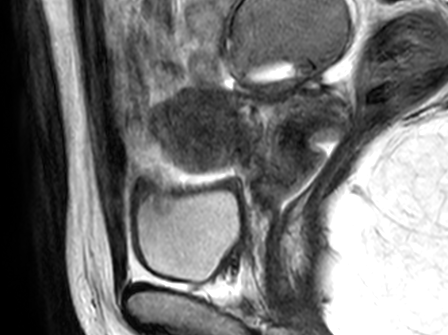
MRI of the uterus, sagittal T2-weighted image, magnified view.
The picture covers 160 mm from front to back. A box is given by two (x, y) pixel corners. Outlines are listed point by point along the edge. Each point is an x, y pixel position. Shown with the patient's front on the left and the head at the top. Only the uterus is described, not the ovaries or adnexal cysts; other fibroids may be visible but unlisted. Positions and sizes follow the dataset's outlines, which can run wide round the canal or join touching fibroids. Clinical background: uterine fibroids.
The slice passes through the cervix and its canal but beside the endometrium.
The uterus lies at outline (198, 88) (249, 98) (268, 119) (295, 103) (333, 103) (344, 118) (344, 127) (306, 182) (295, 192) (278, 199) (268, 188) (257, 152) (236, 164) (201, 173) (184, 171) (168, 160) (150, 127) (152, 110) (187, 90).
The endocervical canal lies at box (310, 129)-(339, 151).